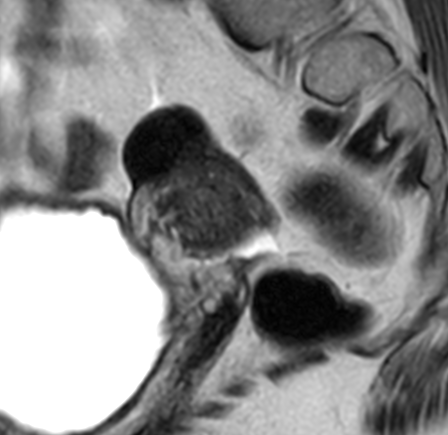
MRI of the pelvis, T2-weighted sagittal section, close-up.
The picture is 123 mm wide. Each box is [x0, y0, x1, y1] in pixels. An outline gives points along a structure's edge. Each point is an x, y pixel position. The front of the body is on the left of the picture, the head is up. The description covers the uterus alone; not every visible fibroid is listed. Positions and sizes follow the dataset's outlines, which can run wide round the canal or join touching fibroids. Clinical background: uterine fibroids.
This image runs through the lateral part of the uterus, away from the endometrium. A 27 x 18 mm subserosal myoma is seen at (168, 137). It is mostly exophytic. On T2 it is hypointense relative to the myometrium.